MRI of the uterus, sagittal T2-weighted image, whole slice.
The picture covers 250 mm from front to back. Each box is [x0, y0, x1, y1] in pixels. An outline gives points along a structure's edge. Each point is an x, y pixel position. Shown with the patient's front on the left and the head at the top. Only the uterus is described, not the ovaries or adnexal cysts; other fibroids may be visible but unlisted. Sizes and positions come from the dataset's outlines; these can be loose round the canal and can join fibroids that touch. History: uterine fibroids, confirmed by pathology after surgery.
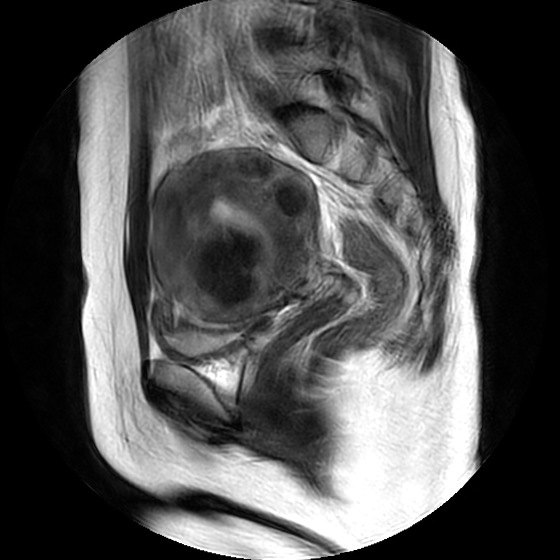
This image runs through the body of the uterus and its endometrium. Three myomas are recorded on this image. Myoma 1 at (224, 271): 3.6 x 2.8 cm, in the anterior body, T2 hypointense to the myometrium. Myoma 2 at (292, 195): 1.8 x 1.5 cm, intramural, in the posterior uterine body, T2 hypointense to the myometrium. Myoma 3 at (252, 166): 1.6 x 1.5 cm, intramural, at the posterior fundus. This slice cuts myoma 1 off-center.